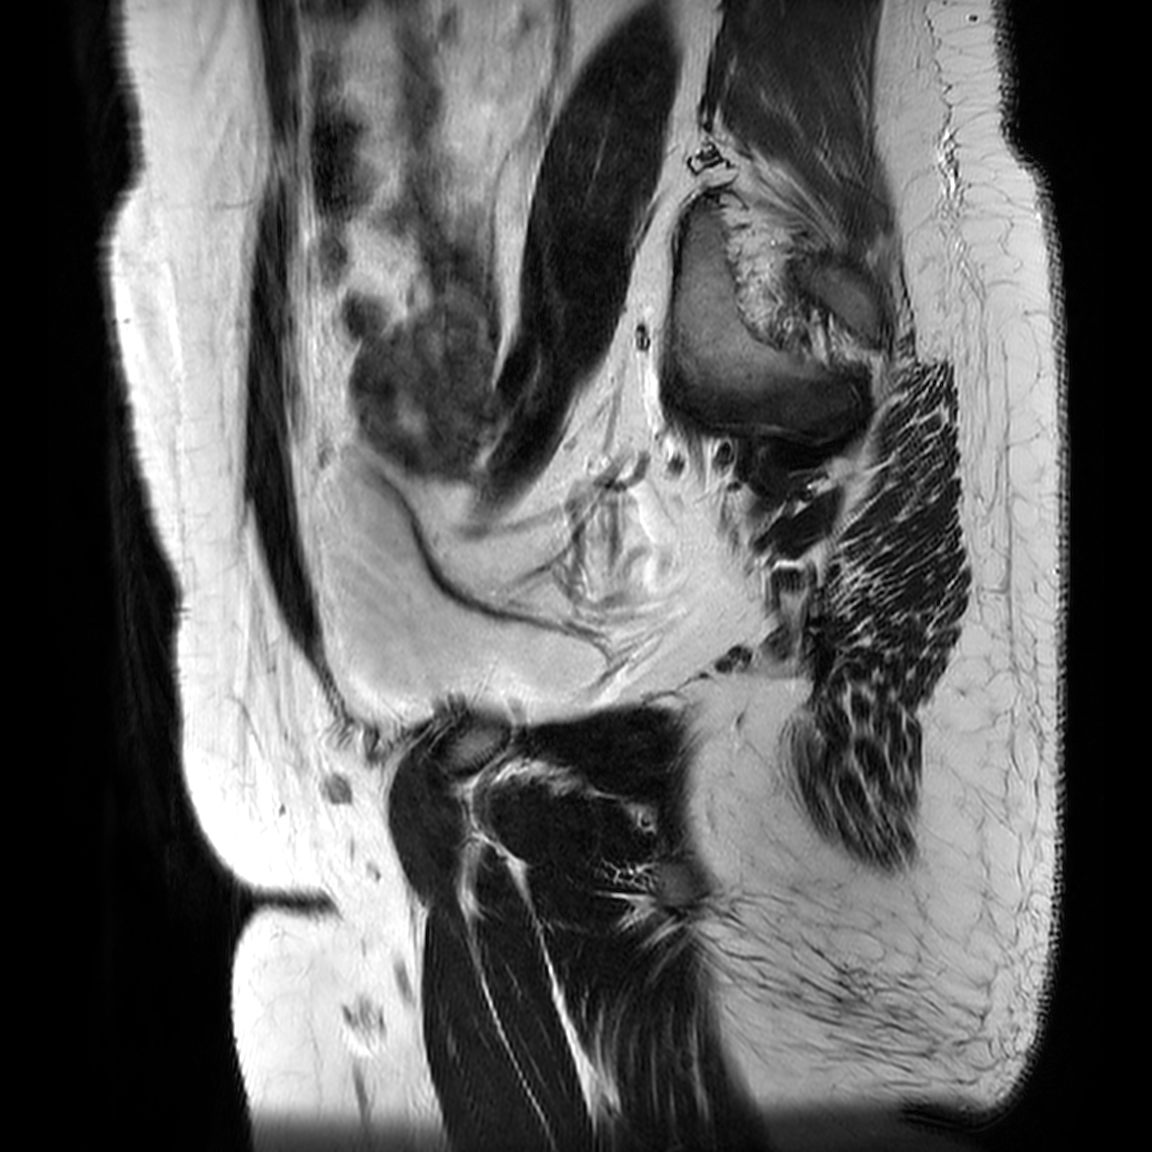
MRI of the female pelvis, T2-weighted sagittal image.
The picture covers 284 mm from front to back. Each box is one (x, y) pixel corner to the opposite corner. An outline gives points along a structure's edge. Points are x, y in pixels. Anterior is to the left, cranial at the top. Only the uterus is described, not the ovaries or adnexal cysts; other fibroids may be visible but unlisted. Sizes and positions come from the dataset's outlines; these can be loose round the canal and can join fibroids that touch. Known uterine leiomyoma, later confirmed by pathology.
The slice passes through the edge of the endometrial canal.
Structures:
- Uterus: outline 433,316 471,324 488,359 477,456 464,472 443,479 405,471 378,452 357,424 351,399 355,361 369,343 384,330
- Endometrial canal: box (398, 396) to (421, 433)